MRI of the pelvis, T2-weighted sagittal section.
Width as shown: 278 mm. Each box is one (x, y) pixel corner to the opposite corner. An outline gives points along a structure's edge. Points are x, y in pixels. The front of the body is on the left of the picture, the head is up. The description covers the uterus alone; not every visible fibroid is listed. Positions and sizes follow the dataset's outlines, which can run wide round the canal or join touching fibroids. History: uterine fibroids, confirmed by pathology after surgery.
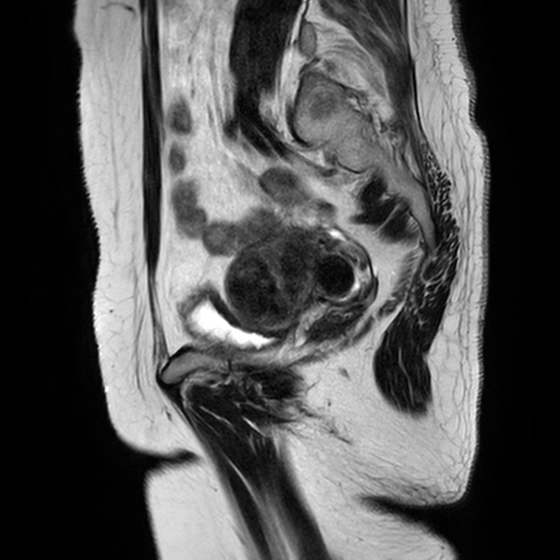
Findings: The plane lies through the lateral part of the uterus. This slice shows at least two fibroids. Fibroid 1 at (268, 284): 4.2 x 3.8 cm, intramural/subserosal, heterogeneous T2 signal. Fibroid 2 at (335, 277): 2.2 x 1.8 cm, intramural, T2 hypointense to the myometrium. Fibroid 1 lies mostly within the myometrium and has a subserosal part.
Impression: Multiple uterine fibroids, the largest 4.2 x 3.8 cm in this plane.